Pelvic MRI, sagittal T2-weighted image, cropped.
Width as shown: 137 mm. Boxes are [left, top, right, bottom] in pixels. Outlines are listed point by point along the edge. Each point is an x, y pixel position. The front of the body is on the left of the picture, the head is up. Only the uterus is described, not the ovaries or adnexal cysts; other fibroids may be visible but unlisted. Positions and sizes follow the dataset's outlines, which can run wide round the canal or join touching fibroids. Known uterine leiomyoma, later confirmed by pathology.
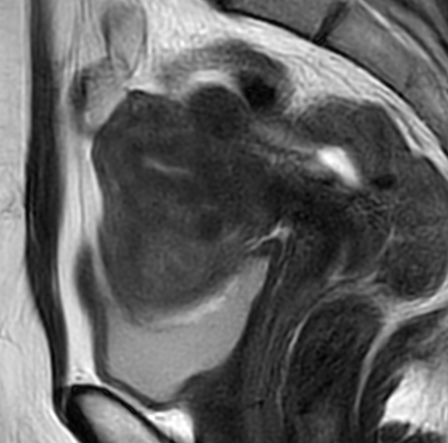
The plane lies through the endocervical canal and the edge of the endometrial canal. Three fibroids are recorded on this image. Fibroid 1: 25 x 21 mm, in the anterior uterine body. Fibroid 2: 21 x 16 mm, intramural/subserosal, in the posterior body. Fibroid 3: 8 x 7 mm, intramural, in the anterior uterine body. Fibroid 1 is larger on neighboring slices.
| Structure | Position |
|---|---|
| whole uterus | outline 210,85 240,97 251,133 309,153 370,195 384,208 381,246 362,273 313,284 288,271 288,234 273,228 197,307 165,319 139,317 117,300 102,260 93,146 129,90 186,98 |
| endocervical canal | box [326, 237, 349, 279] |
| endometrium | outline 142,155 155,159 163,165 185,167 187,171 165,173 154,166 143,166 141,159 |
| fibroid 1 | outline 154,231 171,231 211,243 211,268 206,279 171,293 150,292 135,271 134,259 142,236 |
| fibroid 2 | outline 210,85 223,85 243,101 247,109 247,125 240,135 227,139 214,138 203,133 187,117 186,98 195,90 |
| fibroid 3 | box [199, 214, 221, 235] |